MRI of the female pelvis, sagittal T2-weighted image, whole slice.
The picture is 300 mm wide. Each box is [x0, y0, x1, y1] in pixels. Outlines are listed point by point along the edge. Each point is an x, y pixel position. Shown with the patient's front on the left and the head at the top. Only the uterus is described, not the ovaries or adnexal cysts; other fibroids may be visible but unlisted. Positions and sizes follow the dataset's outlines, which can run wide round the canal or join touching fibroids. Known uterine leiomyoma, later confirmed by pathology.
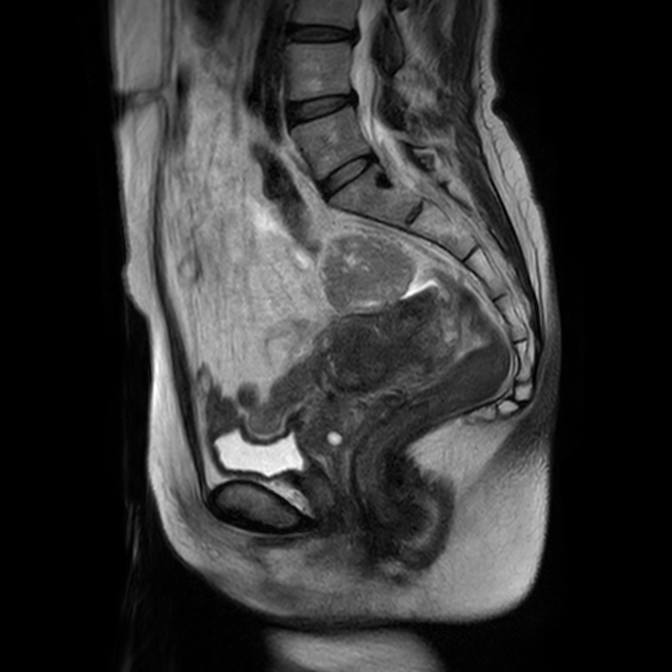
Level: through the lateral part of the uterus. At least two myomas are seen. Myoma 1 at (361, 273): 43 x 38 mm, subserosal, intermediate T2 signal. Myoma 2 at (357, 358): 38 x 36 mm, intramural/subserosal. A 7 mm nabothian cyst is seen.